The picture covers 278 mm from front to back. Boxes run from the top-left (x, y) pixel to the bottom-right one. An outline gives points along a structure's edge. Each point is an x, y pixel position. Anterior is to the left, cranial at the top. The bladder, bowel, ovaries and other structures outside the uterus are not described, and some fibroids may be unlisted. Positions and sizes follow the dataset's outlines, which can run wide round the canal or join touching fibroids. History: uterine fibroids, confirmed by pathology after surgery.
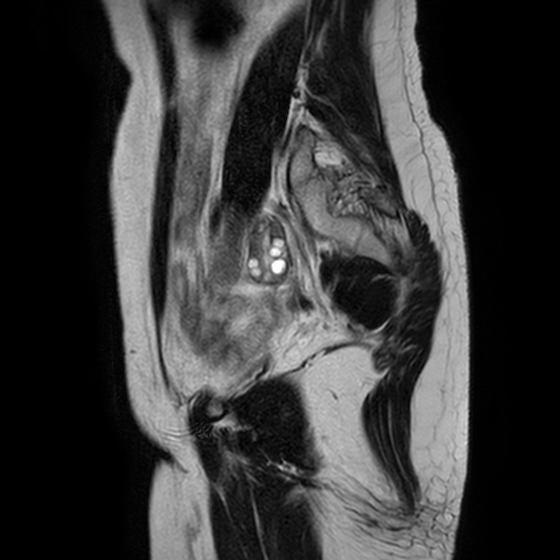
MRI of the pelvis, T2-weighted sagittal image, whole slice.
The plane lies through a fibroid, away from the endometrium. A myoma measures 10 x 6 mm. This slice cuts it off-center.
On this image:
- Myoma: box (299, 296) to (314, 310)